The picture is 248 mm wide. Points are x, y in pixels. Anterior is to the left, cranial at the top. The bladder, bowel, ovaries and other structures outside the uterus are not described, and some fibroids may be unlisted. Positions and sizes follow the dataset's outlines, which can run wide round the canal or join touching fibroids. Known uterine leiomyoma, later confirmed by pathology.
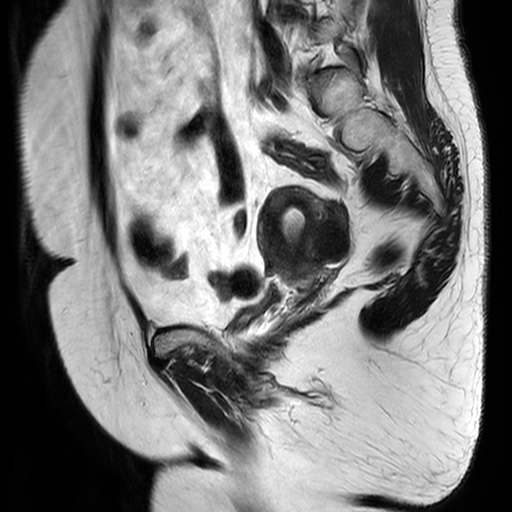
Pelvic MRI, T2-weighted sagittal image, whole slice.
Level: through the endometrial canal. An intramural/subserosal fibroid low in the posterior body, near the isthmus measures 21 x 18 mm. It bulges the serosal contour. The distance from it to the endometrium is 5 mm. It is hypointense to the myometrium on T2.
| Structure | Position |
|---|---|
| myometrium | (294, 263) |
| endometrium | (292, 221) |
| fibroid | (327, 242) |